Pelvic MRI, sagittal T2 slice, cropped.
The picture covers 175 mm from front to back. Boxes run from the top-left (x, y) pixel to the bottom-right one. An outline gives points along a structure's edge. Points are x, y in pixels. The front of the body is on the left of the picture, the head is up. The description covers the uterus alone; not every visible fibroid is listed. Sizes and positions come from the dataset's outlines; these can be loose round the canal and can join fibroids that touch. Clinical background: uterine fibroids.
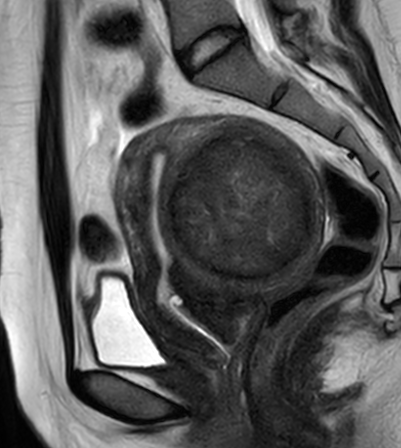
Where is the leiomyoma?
Box (172, 138) to (312, 277).
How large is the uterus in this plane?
The uterus is 10.9 x 9.3 cm on this image, leiomyomas included.
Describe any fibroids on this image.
An intramural leiomyoma in the posterior uterine body measures 6.3 x 6.2 cm. It lies 6 mm from the endometrium. It is about isointense to the myometrium on T2.
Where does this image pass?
The plane lies through the endometrial and endocervical canals.